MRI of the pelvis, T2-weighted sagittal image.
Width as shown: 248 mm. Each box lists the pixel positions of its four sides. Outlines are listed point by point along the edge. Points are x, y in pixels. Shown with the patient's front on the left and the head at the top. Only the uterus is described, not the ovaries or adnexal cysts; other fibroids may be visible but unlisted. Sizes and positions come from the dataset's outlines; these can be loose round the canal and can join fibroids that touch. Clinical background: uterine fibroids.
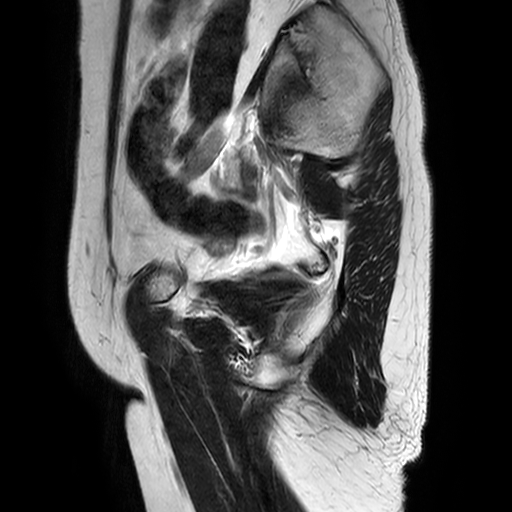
This image runs through the lateral part of the uterus, away from the endometrium.
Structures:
- Uterus with any fibroids: outline (229, 230) (234, 230) (235, 233) (235, 245) (232, 250) (223, 255) (210, 254) (204, 247) (204, 244) (215, 236)